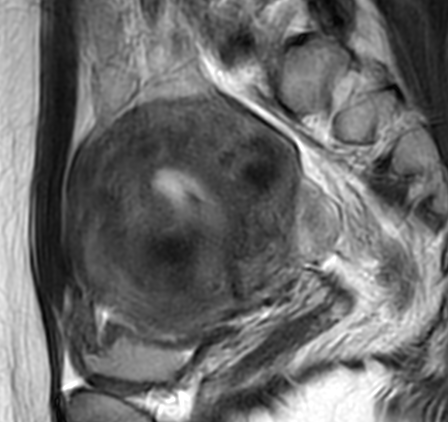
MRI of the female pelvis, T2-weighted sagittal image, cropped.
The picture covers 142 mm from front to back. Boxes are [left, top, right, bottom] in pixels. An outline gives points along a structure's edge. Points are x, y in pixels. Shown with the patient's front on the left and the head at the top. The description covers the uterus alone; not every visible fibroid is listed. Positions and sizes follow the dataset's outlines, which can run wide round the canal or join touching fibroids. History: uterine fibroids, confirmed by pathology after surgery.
The slice passes through the body of the uterus and its endometrium. At least four fibroids are seen. Fibroid 1: 1.8 x 1.6 cm, intramural, in the posterior uterine body, T2 hypointense to the myometrium. Fibroid 2: 1.2 x 1.0 cm, in the anterior body, T2 hypointense to the myometrium. Fibroid 3: 9 x 5 mm, intramural, in the anterior fundus. Fibroid 4: 6 x 4 mm, intramural, in the posterior body just below the fundus. Endometrial thickness is about 9 mm here.
The whole uterus lies at box [66, 92, 338, 338].
The endometrial canal occupies outline 165,170 189,177 215,202 221,219 218,243 221,283 213,290 205,290 197,283 204,262 205,230 202,225 194,218 178,218 170,202 154,189 156,174.
Fibroid 1 is seen at box [243, 137, 290, 193].
Fibroid 2 occupies box [153, 239, 190, 265].
Fibroid 3 is seen at box [137, 140, 160, 159].
Fibroid 4: box [219, 153, 233, 169].